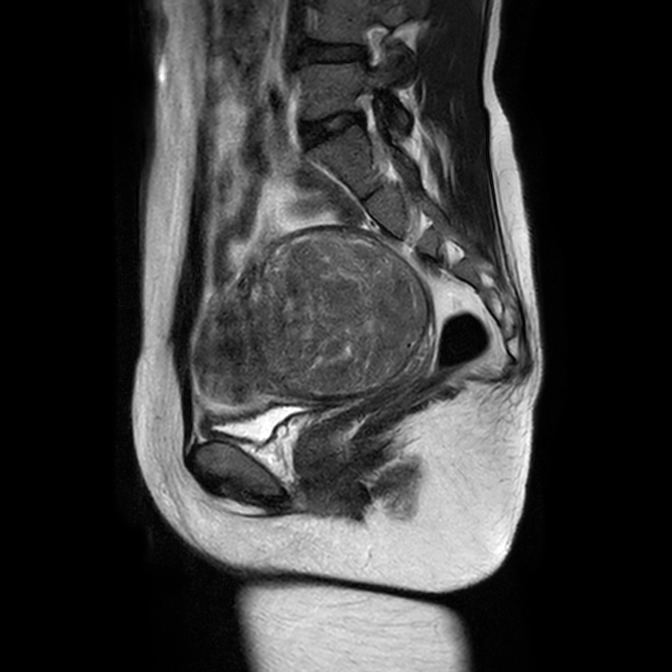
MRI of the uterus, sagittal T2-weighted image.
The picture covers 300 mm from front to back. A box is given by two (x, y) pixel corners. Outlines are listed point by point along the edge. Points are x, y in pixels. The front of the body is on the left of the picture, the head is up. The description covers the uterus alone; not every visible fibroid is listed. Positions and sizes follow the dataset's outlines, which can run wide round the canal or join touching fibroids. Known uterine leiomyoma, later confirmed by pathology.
This image runs through the lateral part of the uterus, away from the endometrium. A 78 x 73 mm leiomyoma is seen.